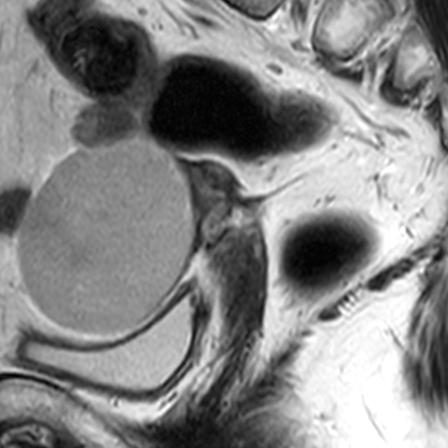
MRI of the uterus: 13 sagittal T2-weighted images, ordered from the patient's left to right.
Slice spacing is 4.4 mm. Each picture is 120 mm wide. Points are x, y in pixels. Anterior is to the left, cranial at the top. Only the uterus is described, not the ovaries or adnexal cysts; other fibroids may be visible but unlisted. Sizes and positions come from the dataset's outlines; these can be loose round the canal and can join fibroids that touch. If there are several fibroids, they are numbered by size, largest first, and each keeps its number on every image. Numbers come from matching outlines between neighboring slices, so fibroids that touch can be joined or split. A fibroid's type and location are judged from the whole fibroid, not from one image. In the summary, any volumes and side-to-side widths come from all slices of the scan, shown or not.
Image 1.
The slice passes through the left lateral part of the uterus, away from the endometrium.
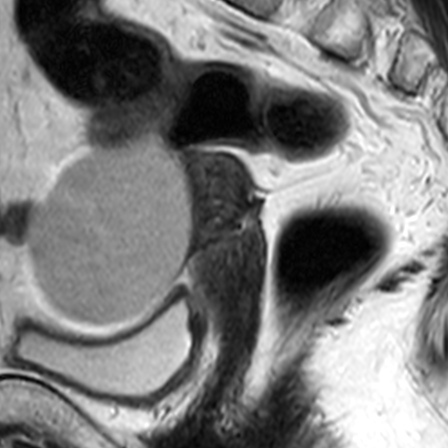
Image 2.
The plane lies through the left lateral part of the uterus.
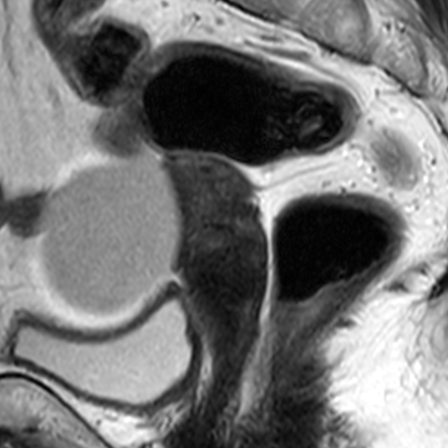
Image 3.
The slice passes through the myometrium, with the endometrium out of plane.
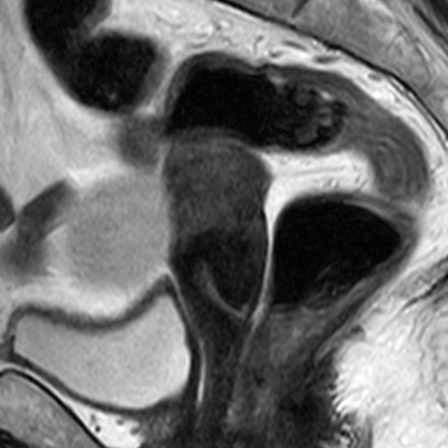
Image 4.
This image runs through the cervix and its canal but beside the endometrium.
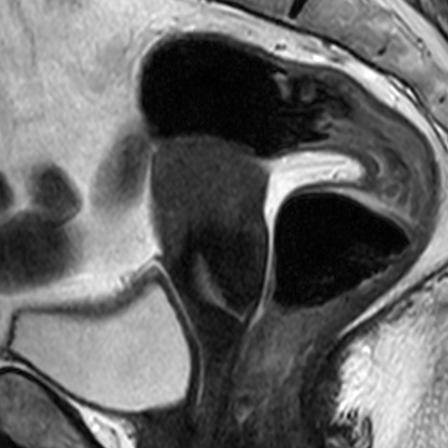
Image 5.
Level: through the cervix and its canal but beside the endometrium.
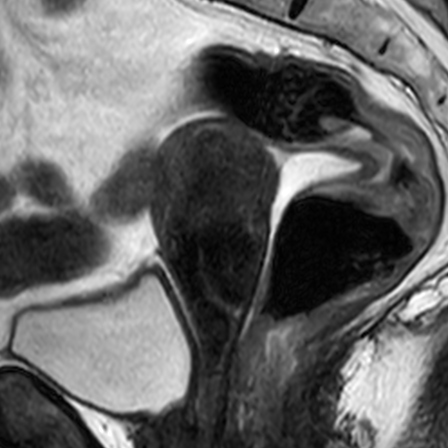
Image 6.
The plane lies through the endocervical canal, with the endometrium out of plane. There is a nabothian cyst of 2 mm.
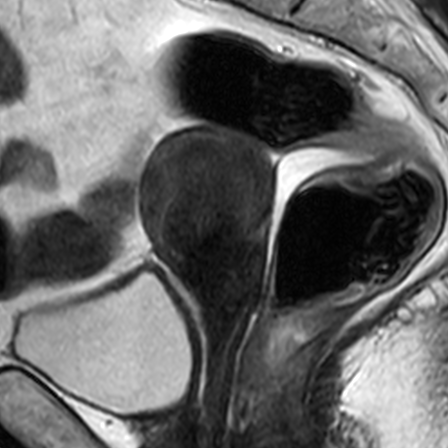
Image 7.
The plane lies through the canal at the isthmus.
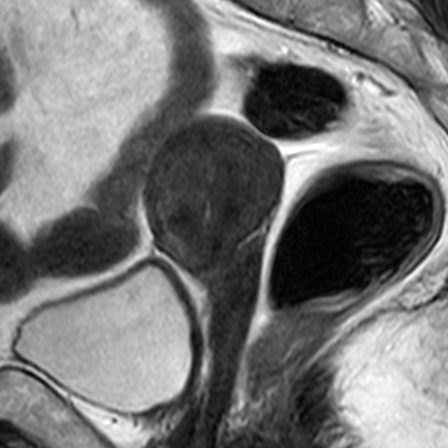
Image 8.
Level: through the myometrium, at the margin of the endometrial canal. At least three fibroids are seen. Fibroid 1 at (179, 224): 9 x 6 mm, intramural. Fibroid 2 at (232, 214): 5 x 4 mm, intramural. Fibroid 3 at (215, 242): 4 x 2 mm.
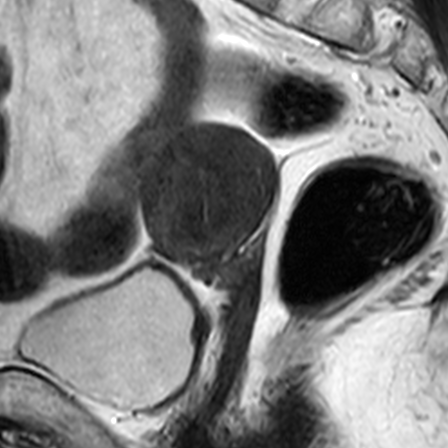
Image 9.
Level: through the edge of the endometrial canal.
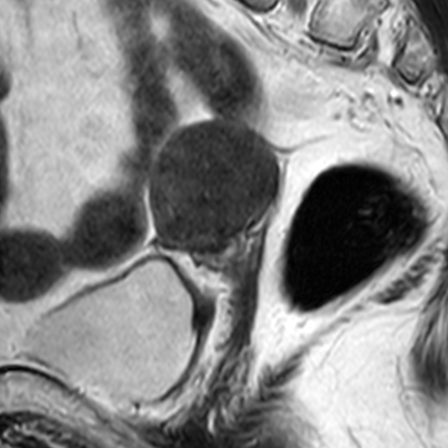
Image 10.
This image runs through the right lateral part of the uterus, away from the endometrium.
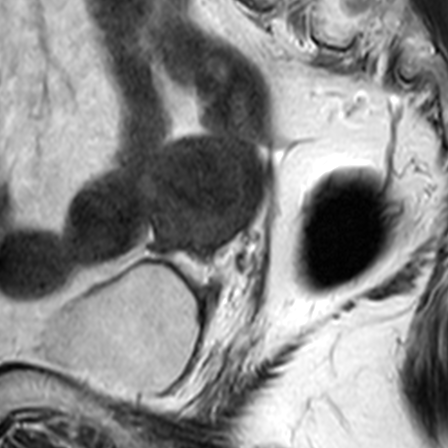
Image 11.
The plane lies through the right lateral part of the uterus, away from the endometrium.
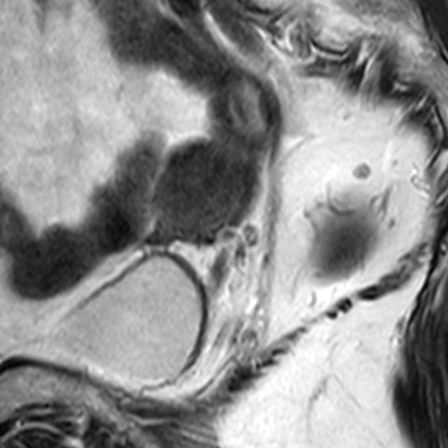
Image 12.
The plane lies through the right lateral part of the uterus.
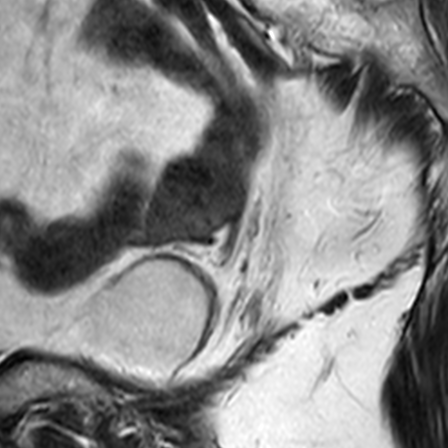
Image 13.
The slice passes through the right lateral part of the uterus.
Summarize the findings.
At least three fibroids are recorded. Fibroid 1, the largest (image 8): 9 x 6 mm, intramural. Fibroid 2 (image 8): 5 x 4 mm, intramural. Fibroid 3 (image 8): 4 x 2 mm. One nabothian cyst of 2 mm.